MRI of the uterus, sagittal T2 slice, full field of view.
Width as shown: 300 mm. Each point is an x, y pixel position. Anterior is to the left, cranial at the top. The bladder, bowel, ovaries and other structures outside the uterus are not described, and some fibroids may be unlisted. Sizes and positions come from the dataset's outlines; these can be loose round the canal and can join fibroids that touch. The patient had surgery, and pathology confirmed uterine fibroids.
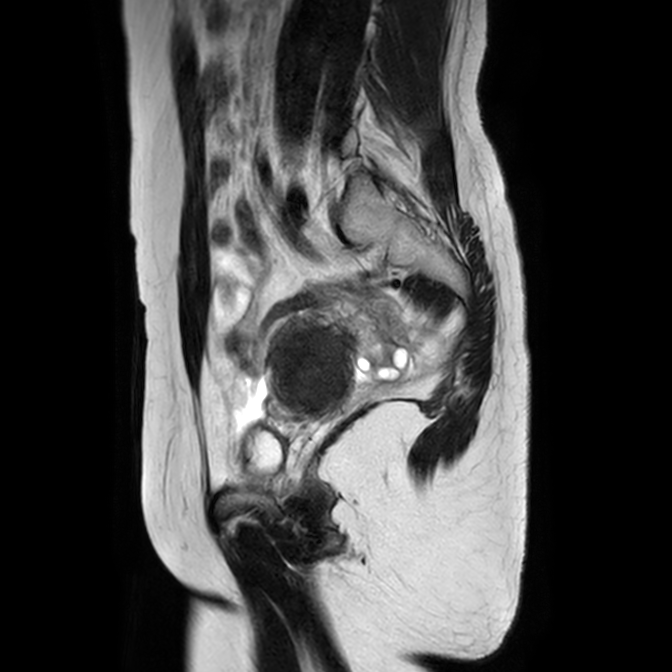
Level: through the lateral part of the uterus, away from the endometrium. A 44 x 42 mm intramural/subserosal leiomyoma is seen. It lies mostly within the myometrium and has a subserosal part.